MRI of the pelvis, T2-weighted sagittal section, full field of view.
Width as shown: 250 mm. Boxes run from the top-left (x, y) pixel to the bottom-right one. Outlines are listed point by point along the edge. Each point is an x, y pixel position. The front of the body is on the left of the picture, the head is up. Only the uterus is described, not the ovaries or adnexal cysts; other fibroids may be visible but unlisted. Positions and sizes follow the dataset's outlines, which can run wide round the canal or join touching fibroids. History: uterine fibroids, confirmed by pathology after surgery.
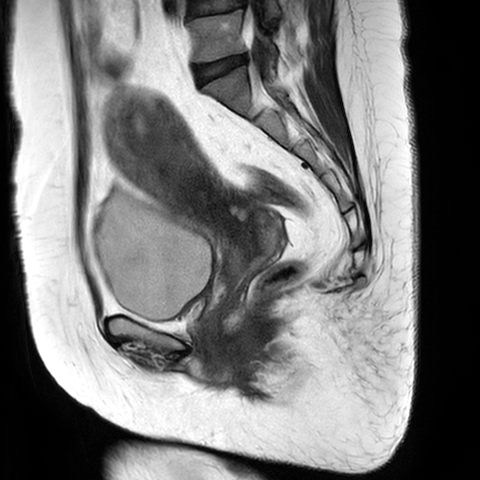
This image runs through the myometrium, at the margin of the endometrial canal. A 1.1 cm nabothian cyst is seen.
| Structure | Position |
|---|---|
| uterus with any fibroids | outline 126,85 168,96 219,175 267,208 278,234 271,254 254,257 242,272 226,273 220,242 211,230 139,188 120,169 108,151 104,113 107,97 |
| endometrium | box (137, 118) to (141, 131) |
| nabothian cyst | box (229, 206) to (246, 220) |